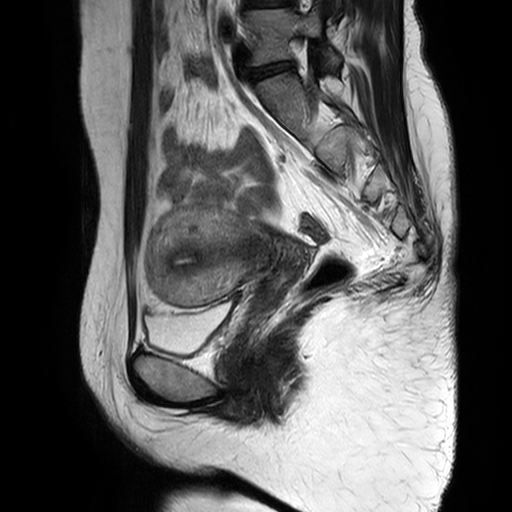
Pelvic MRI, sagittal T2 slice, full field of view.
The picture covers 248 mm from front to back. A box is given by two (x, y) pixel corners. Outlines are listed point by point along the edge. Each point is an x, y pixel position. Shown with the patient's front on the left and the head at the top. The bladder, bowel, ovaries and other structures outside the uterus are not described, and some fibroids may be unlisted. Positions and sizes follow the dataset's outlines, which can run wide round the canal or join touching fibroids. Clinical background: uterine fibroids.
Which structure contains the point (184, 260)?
Endometrial canal.
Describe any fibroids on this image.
There is a 5 x 4 mm intramural fibroid in the posterior body at (193, 228).
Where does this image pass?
The plane lies through the myometrium, at the margin of the endometrial canal.
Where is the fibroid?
Box (189, 225)-(197, 233).